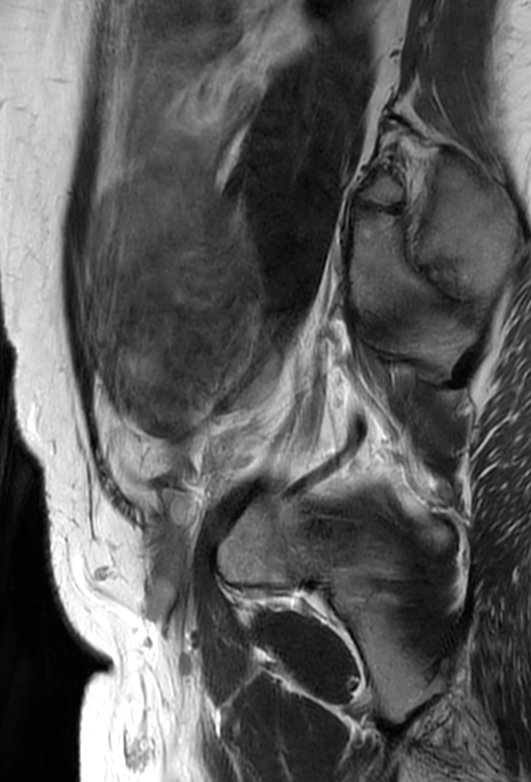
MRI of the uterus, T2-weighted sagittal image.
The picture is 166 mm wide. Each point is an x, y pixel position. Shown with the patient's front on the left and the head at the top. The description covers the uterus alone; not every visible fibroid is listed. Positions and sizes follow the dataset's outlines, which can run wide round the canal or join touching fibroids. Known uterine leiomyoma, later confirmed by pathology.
Level: through the lateral part of the uterus, away from the endometrium.
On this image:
- Myometrium: (177, 314)